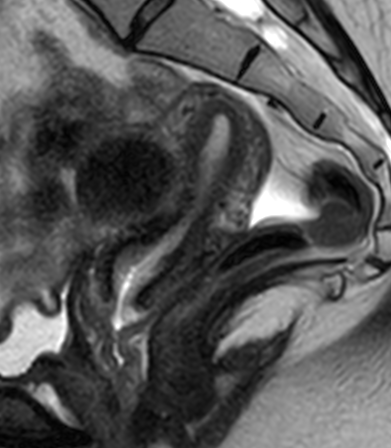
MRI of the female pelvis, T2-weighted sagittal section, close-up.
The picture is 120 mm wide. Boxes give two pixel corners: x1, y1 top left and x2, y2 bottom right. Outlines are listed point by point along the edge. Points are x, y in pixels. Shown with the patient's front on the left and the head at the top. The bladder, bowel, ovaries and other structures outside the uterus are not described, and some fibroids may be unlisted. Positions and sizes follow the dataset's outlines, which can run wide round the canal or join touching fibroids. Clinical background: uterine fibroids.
The plane lies along the endocervical canal and up the endometrial canal. The uterus is 7.9 x 5.8 cm on this image, fibroids included. At least three fibroids are seen. Fibroid 1: 3.2 x 2.6 cm, intramural/subserosal, low in the anterior body, near the isthmus, T2 hypointense to the myometrium. Fibroid 2: 4 x 3 mm, intramural, in the anterior fundus. Fibroid 3: 3 x 2 mm.
Uterus: outline 193,83 216,84 256,115 269,169 248,204 245,235 141,318 117,321 96,293 94,264 102,243 120,230 83,212 73,164 107,130 152,127.
Endometrial and endocervical canal: outline 216,112 227,120 229,127 227,156 214,193 177,246 164,256 161,272 135,295 136,306 148,310 146,313 131,322 117,321 110,318 114,259 130,245 151,246 159,242 188,208 198,182 201,151 209,138.
Fibroid 1: outline 107,140 148,143 170,156 162,191 148,212 96,220 80,201 76,169.
Fibroid 2: box x1=183 y1=105 x2=193 y2=116.
Fibroid 3: box x1=219 y1=202 x2=227 y2=209.